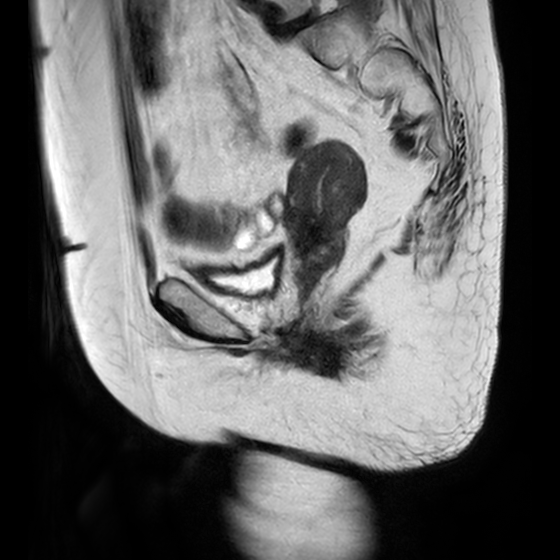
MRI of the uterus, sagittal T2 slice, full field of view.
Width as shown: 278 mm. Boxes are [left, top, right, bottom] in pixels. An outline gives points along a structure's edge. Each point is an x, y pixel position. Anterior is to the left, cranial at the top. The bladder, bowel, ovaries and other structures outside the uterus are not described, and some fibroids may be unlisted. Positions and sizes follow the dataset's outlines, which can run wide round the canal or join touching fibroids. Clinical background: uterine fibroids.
Level: through the endometrial canal.
The uterus occupies box [287, 140, 366, 271].
Endometrial canal: outline 328,165 330,168 327,171 324,180 321,196 321,204 323,210 323,212 321,213 318,211 316,207 318,182 323,174 324,169.